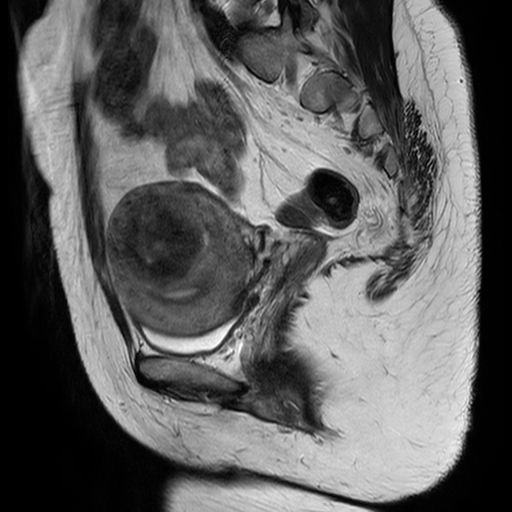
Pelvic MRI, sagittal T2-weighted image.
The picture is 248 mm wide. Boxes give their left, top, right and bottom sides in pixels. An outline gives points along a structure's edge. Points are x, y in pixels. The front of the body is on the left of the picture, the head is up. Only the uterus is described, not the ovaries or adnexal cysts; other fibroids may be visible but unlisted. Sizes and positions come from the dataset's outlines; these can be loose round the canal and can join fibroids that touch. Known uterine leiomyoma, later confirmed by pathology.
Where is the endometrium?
Box left=165, top=289, right=195, bottom=297.
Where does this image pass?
The plane lies through the endometrial canal.
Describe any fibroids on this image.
An intramural myoma in the posterior fundus measures 4.2 x 3.8 cm. It is hypointense to the myometrium on T2.
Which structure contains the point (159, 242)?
Myoma.